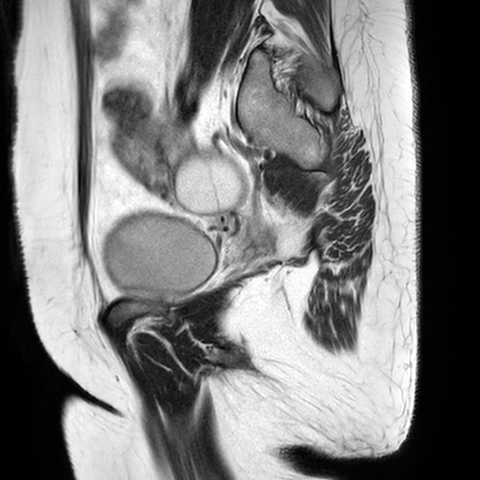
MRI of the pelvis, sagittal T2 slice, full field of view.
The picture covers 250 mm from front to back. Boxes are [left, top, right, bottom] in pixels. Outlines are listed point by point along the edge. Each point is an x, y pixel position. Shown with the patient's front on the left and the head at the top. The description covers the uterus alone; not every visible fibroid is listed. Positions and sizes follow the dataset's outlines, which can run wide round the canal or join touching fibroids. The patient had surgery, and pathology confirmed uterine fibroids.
Level: through the lateral part of the uterus, away from the endometrium.
Structures:
- Uterus: outline 163,116 176,116 184,120 200,148 188,152 175,170 177,199 195,213 232,210 265,221 275,230 275,254 253,261 232,263 223,268 225,249 219,220 181,211 167,204 122,166 111,146 109,129 122,123